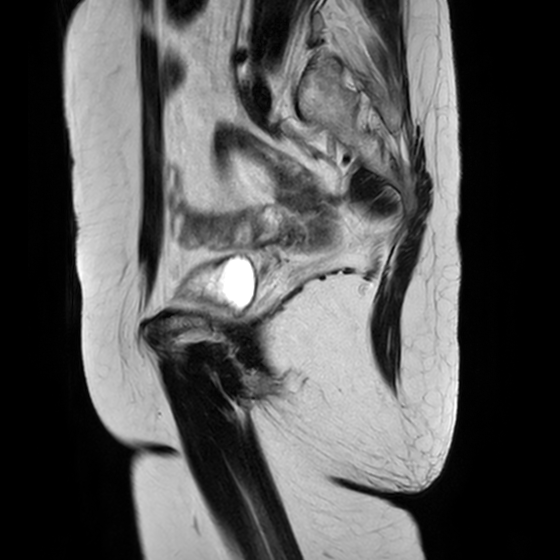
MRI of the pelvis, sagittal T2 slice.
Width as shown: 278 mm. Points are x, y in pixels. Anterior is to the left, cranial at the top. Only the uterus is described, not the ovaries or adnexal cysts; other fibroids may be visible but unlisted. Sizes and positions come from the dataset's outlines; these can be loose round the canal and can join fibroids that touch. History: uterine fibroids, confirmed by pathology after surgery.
The plane lies through the lateral part of the uterus.
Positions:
- Myometrium: (325, 233)